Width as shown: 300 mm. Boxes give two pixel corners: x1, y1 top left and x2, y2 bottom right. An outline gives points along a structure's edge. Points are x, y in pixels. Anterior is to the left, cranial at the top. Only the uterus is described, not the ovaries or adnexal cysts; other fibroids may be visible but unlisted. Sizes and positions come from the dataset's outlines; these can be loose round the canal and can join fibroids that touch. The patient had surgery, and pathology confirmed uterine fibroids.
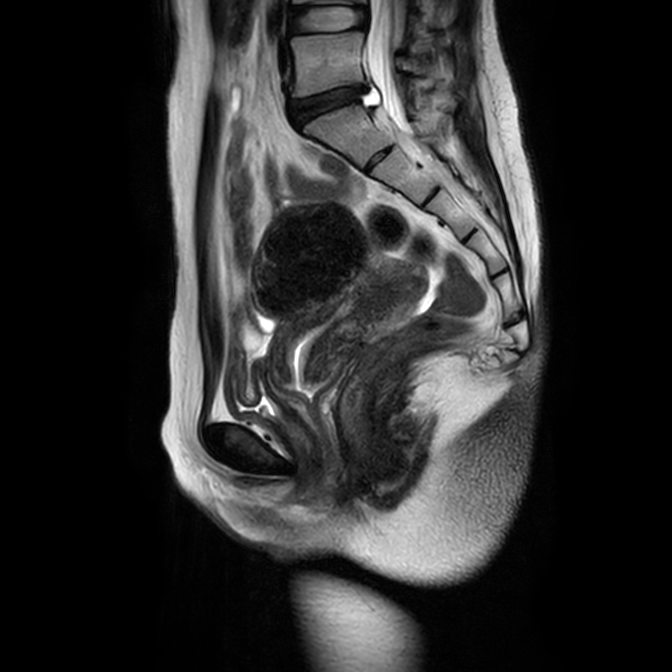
MRI of the uterus, T2-weighted sagittal section, whole slice.
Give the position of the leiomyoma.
Box x1=250 y1=201 x2=368 y2=314.
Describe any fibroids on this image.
A 59 x 44 mm subserosal leiomyoma is seen off the anterior body. It is mostly exophytic. On T2 it is hypointense relative to the myometrium.
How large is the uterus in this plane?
The uterus is 85 x 78 mm on this image, leiomyomas included.
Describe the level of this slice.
This image runs through the endometrial and endocervical canals.